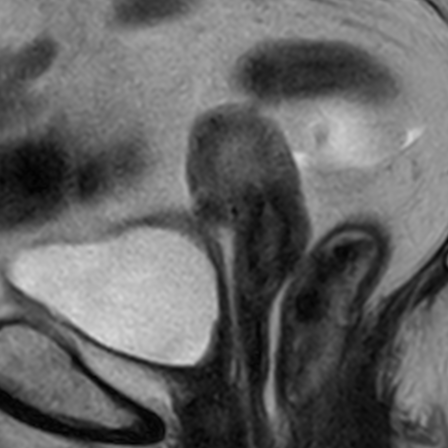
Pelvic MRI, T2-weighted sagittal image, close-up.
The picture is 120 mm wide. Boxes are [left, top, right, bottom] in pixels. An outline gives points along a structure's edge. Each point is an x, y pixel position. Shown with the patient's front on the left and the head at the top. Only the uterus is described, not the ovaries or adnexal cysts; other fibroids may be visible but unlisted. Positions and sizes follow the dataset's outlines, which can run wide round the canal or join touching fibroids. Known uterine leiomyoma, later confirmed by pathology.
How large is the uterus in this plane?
In this plane the uterus measures 52 x 31 mm, fibroids included.
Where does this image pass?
The plane lies through the endometrial and endocervical canals.
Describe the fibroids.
A 12 x 10 mm intramural/subserosal fibroid is seen at (210, 210). It bulges the serosal contour. It is larger on neighboring slices. It is about isointense to the myometrium on T2.
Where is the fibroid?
Box [193, 189, 227, 227].